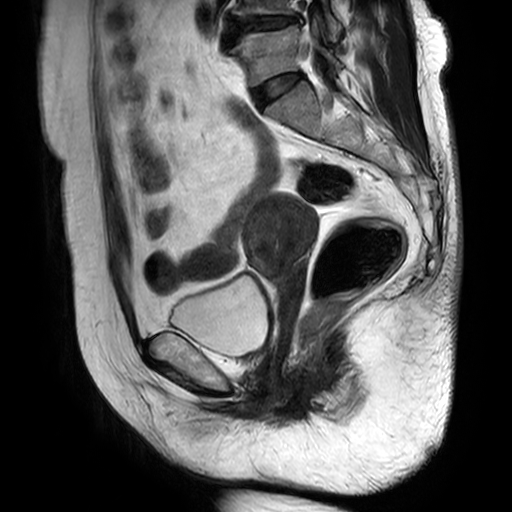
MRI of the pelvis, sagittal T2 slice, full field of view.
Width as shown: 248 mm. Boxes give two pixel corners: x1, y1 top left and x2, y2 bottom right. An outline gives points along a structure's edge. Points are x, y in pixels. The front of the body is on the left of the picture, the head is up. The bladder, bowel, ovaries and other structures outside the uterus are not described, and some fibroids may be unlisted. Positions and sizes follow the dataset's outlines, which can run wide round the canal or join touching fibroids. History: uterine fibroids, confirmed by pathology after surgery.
Findings: Level: through the edge of the endometrial canal. At least three fibroids are seen. Fibroid 1: 9 x 6 mm, intramural. Fibroid 2: 5 x 4 mm, intramural. Fibroid 3: 4 x 2 mm.
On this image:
- Whole uterus: box x1=242 y1=193 x2=317 y2=300
- Endometrial canal: box x1=276 y1=241 x2=277 y2=250
- Fibroid 1: box x1=255 y1=242 x2=267 y2=258
- Fibroid 2: box x1=287 y1=242 x2=293 y2=250
- Fibroid 3: box x1=280 y1=260 x2=283 y2=266
Impression: Uterine fibroids; the largest on this image measures 9 x 6 mm.